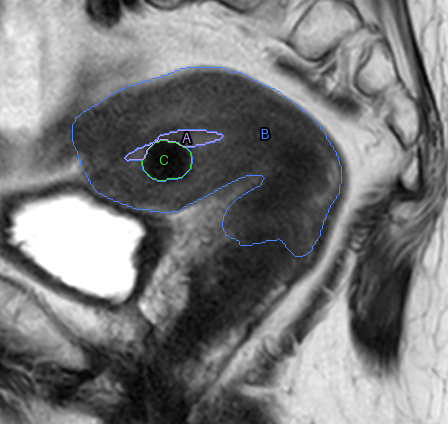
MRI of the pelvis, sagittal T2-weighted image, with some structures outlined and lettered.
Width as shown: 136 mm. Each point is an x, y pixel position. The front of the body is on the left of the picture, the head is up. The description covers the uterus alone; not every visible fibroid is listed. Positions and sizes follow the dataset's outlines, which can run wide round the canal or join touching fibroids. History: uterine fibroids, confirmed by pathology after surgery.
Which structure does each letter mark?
A: endometrial canal
B: myometrium
C: myoma
The slice passes through the body of the uterus and its endometrium. A submucosal myoma at (165, 160) measures 16 x 12 mm. On T2 it is hypointense relative to the myometrium.